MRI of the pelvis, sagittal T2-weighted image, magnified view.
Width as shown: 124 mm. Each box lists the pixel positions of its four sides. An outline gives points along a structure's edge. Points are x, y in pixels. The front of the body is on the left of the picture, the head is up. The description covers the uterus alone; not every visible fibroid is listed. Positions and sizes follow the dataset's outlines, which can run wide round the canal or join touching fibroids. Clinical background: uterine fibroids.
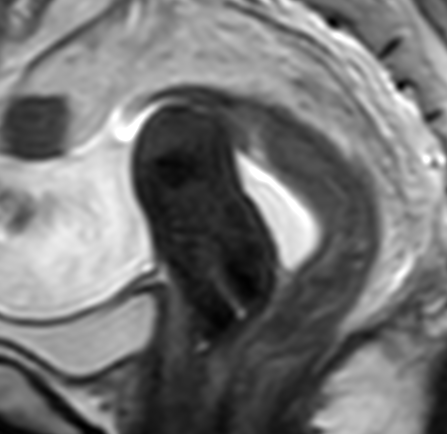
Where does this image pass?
Level: through the uterine canal.
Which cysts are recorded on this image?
A 2 mm nabothian cyst is seen.
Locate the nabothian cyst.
Box left=239, top=310, right=246, bottom=317.
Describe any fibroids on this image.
An 11 x 10 mm myoma is seen at (177, 166). On T2 it is hypointense relative to the myometrium.
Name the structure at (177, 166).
Myoma.
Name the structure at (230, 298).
Uterine canal.